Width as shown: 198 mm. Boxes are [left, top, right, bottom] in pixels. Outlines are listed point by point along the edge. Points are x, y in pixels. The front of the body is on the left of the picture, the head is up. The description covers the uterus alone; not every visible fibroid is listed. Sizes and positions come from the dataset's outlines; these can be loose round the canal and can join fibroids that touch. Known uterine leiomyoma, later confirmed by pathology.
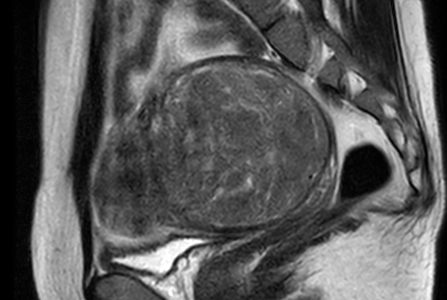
Pelvic MRI, sagittal T2 slice, close-up.
The slice passes through the lateral part of the uterus. A 7.8 x 7.3 cm fibroid is seen.
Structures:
- Uterus: box [91, 56, 335, 239]
- Fibroid: box [155, 67, 327, 221]